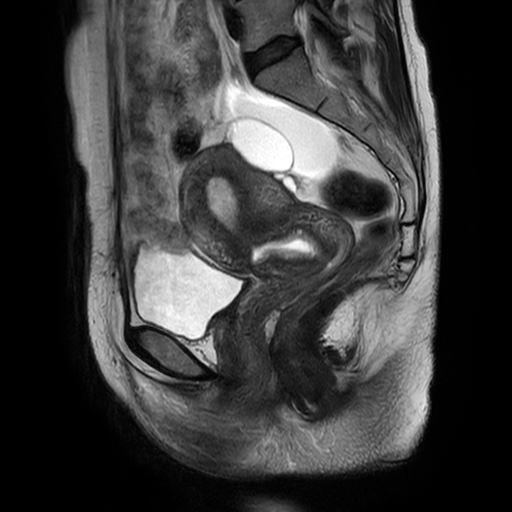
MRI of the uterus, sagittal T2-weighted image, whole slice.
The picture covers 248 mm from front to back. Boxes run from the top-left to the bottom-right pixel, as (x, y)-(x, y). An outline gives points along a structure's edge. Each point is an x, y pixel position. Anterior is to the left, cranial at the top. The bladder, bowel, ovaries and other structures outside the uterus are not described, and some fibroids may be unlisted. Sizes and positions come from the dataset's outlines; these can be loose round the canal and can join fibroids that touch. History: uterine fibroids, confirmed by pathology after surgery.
Level: through the endometrial and endocervical canals. The endometrium is about 12 mm thick on this image.
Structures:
- Whole uterus: box (178, 144)-(349, 275)
- Endocervical canal: box (252, 231)-(322, 263)
- Endometrium: box (207, 177)-(237, 233)